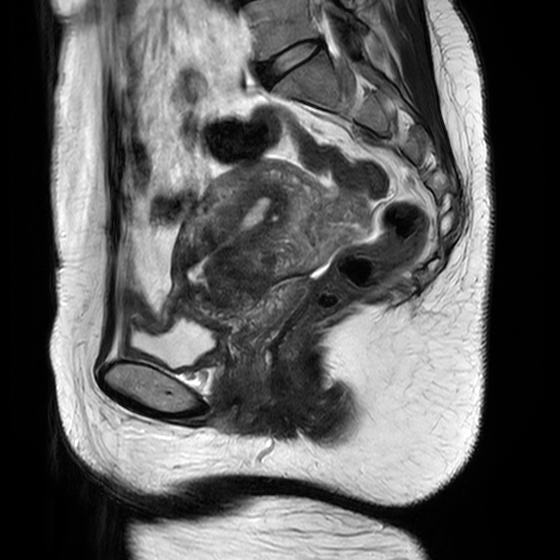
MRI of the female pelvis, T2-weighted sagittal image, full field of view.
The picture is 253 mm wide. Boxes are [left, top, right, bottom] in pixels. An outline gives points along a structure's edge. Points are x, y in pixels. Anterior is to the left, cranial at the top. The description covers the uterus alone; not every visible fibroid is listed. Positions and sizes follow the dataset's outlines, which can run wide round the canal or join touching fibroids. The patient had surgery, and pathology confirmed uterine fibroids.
Level: through the body of the uterus and its endometrium. A myoma at the posterior fundus measures 32 x 26 mm. It is about isointense to the myometrium on T2. The endometrium is about 6 mm thick on this image.
The uterus with any fibroids is seen at outline 268,160 307,170 328,194 346,192 365,201 373,222 365,235 322,255 281,319 241,335 212,323 178,294 171,285 171,255 186,216 214,182 239,165.
Endometrial canal: outline 263,197 267,197 270,200 269,205 263,213 262,219 251,227 244,229 232,243 221,247 201,264 202,274 207,283 208,291 202,283 190,282 187,277 188,269 210,254 220,243 230,237 243,223 248,209 257,200.
Myoma: outline 334,192 350,193 365,201 373,222 365,235 332,252 324,252 307,237 305,221 313,205.